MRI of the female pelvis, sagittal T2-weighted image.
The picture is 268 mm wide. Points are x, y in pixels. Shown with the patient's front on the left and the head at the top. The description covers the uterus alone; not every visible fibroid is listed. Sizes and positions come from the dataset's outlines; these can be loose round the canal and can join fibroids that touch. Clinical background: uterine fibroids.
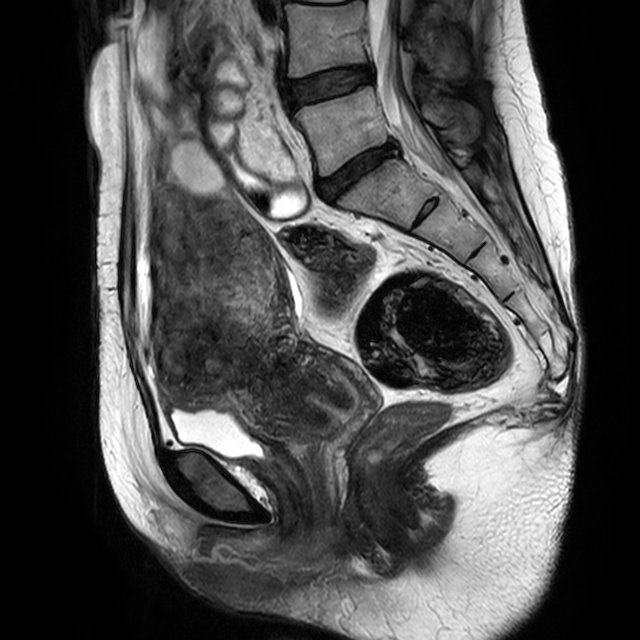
This image runs through the cervix and its canal but beside the endometrium. There is a 3.0 x 2.5 cm leiomyoma. This slice cuts it off-center.
The myometrium is seen at (217, 272).
The endocervical canal is seen at (336, 415).
The leiomyoma lies at (192, 362).